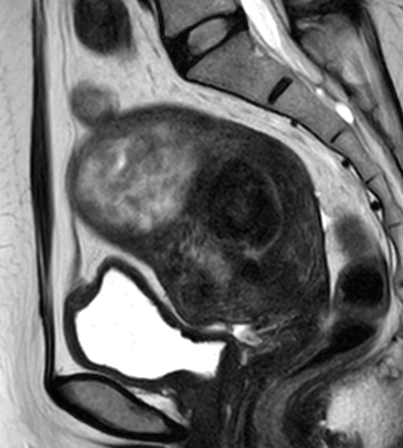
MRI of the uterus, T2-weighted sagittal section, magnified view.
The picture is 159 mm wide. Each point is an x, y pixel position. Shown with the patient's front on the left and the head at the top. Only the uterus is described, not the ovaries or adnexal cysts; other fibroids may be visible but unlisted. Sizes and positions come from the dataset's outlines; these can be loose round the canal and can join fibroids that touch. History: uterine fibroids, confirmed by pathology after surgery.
Findings: The slice passes through the myometrium, with the endometrium out of plane. At least four fibroids are seen. Fibroid 1 at (144, 182): 56 x 43 mm, intramural, reaching the serosa, intermediate T2 signal. Fibroid 2 at (240, 204): 38 x 30 mm, T2 hypointense to the myometrium. Fibroid 3 at (199, 290): 18 x 17 mm. Fibroid 4 at (249, 274): 10 x 7 mm, intramural, T2 hypointense to the myometrium.
Impression: Multiple uterine fibroids, the largest 56 x 43 mm in this plane.